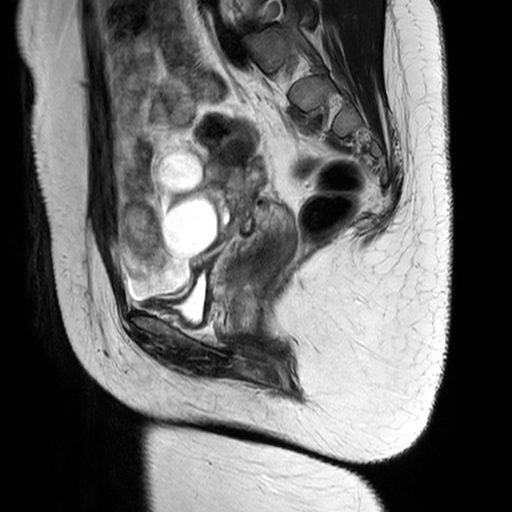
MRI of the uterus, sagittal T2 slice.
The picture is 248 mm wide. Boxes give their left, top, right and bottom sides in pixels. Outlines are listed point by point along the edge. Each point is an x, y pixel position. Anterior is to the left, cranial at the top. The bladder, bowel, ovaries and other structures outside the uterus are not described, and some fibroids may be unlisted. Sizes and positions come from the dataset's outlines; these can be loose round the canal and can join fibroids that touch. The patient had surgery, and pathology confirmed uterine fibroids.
The slice passes through the cervix.
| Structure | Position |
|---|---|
| cervix | outline (271, 232) (288, 232) (293, 236) (295, 246) (291, 256) (262, 289) (240, 287) (231, 281) (228, 270) (233, 258) (263, 234) |